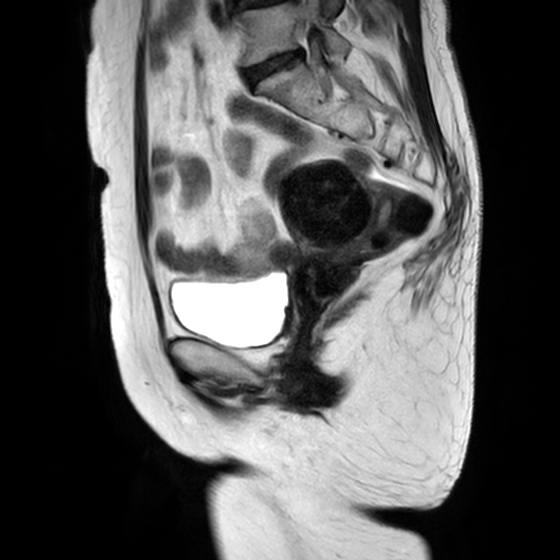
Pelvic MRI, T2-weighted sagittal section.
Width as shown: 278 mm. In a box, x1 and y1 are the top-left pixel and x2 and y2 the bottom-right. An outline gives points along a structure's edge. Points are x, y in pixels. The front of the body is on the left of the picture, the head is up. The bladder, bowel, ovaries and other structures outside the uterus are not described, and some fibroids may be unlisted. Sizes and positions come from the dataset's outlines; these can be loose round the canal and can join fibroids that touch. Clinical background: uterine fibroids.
Findings: The plane lies through the endometrial and endocervical canals. Size of the uterus in this plane: 85 x 65 mm, leiomyomas included. This slice shows at least three leiomyomas. Leiomyoma 1: 49 x 44 mm, in the anterior body just above the isthmus. Leiomyoma 2: 21 x 18 mm, in the posterior fundus. Leiomyoma 3: 11 x 7 mm, in the posterior body. All are hypointense to the myometrium on T2.
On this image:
- Uterus: outline 328,160 424,198 432,214 419,234 381,255 352,264 323,305 314,314 304,315 295,297 301,253 282,221 278,190 281,178 295,169
- Endocervical canal: outline 309,270 312,270 315,273 315,292 319,297 325,299 322,302 314,297 308,287 307,284 310,278
- Endometrium: box x1=379 y1=201 x2=390 y2=226
- Leiomyoma 1: outline 328,160 340,161 368,195 370,219 346,243 321,248 287,219 278,190 281,178 295,169
- Leiomyoma 2: outline 410,195 424,198 432,207 430,219 417,235 407,235 397,226 396,211 399,201
- Leiomyoma 3: box x1=371 y1=233 x2=390 y2=248
Impression: Multiple uterine leiomyomas, the largest 49 x 44 mm in this plane.